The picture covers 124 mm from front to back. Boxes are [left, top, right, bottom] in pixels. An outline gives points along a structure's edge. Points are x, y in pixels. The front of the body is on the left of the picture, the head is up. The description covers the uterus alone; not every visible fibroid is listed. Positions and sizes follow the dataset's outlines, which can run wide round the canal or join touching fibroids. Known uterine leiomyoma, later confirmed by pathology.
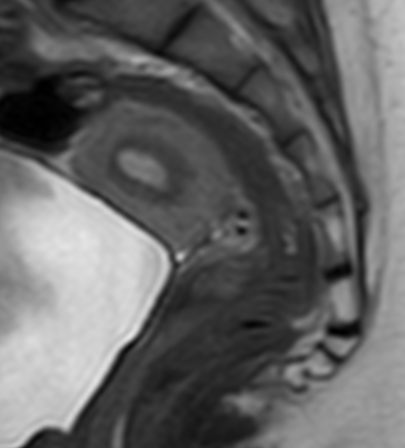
MRI of the uterus, sagittal T2-weighted image, close-up.
The plane lies through the endometrial canal.
The uterus with any fibroids lies at outline 117,114 156,114 203,139 228,171 230,215 196,242 183,242 97,191 75,166 75,149 90,122.
The endometrium occupies outline 124,151 151,159 163,173 163,186 161,188 151,181 131,173 122,163.